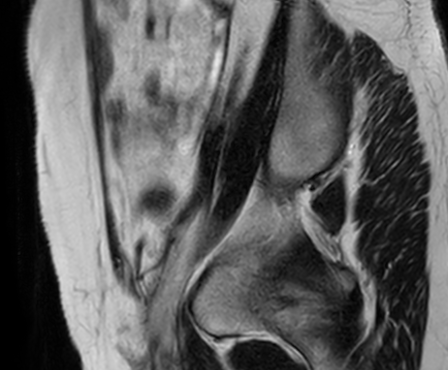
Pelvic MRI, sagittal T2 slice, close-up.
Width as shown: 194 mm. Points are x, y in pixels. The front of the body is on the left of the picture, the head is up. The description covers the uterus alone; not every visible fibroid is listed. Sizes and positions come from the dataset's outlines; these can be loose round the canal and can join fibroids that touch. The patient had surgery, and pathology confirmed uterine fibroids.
The slice passes through fibroid tissue at the edge of the uterus. There is a 15 x 13 mm fibroid at (156, 199). It is larger on neighboring slices.